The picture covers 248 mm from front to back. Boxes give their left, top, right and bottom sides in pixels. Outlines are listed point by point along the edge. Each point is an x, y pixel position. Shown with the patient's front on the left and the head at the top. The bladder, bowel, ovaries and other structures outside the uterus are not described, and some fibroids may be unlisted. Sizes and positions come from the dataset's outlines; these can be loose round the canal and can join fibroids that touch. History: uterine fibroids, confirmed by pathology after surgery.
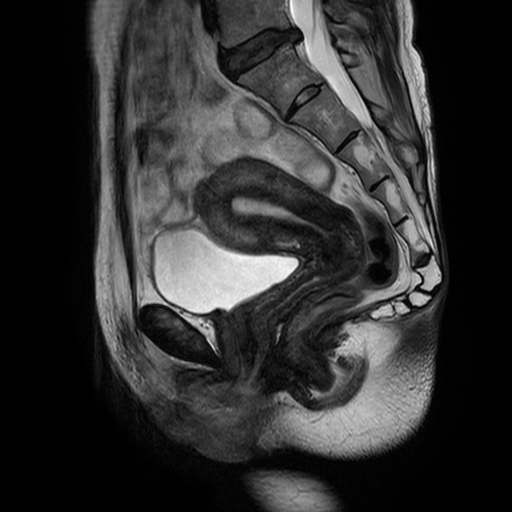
Pelvic MRI, T2-weighted sagittal section, whole slice.
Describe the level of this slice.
Level: through the endometrial canal.
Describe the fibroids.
A 12 x 9 mm intramural myoma is seen in the anterior uterine body at (262, 233).
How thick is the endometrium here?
The endometrium is about 8 mm thick on this image.
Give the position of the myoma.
Box left=252, top=225, right=273, bottom=244.